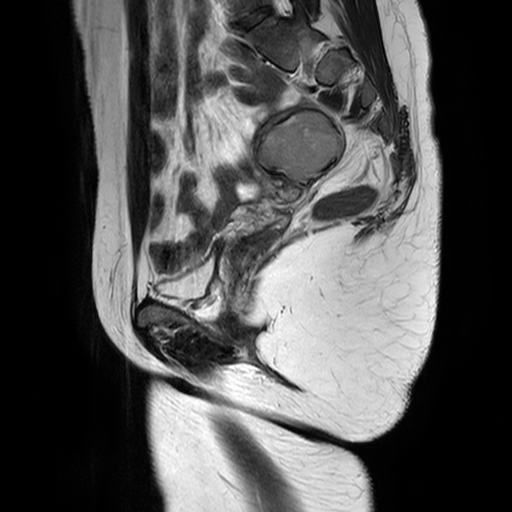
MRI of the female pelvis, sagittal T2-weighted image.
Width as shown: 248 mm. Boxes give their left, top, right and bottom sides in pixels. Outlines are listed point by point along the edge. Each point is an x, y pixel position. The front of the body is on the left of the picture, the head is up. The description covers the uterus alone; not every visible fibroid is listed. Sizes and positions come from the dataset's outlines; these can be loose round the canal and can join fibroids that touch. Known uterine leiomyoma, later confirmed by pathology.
This image runs through fibroid tissue at the edge of the uterus. A 4.2 x 3.5 cm fibroid is seen.
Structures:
- Fibroid: outline (299, 111) (323, 114) (341, 138) (331, 164) (305, 183) (266, 168) (257, 156) (266, 133)